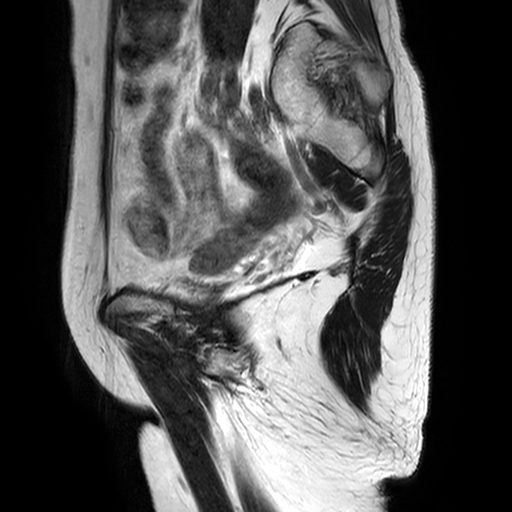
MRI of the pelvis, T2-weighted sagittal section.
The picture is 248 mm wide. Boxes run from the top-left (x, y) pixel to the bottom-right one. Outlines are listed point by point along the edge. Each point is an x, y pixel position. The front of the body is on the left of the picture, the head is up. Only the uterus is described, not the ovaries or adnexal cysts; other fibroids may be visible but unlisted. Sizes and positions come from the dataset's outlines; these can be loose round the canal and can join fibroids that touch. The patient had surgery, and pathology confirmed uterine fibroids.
The plane lies through the lateral part of the uterus.
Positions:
- Uterus: outline 232,228 259,228 266,232 259,244 242,255 229,271 222,274 191,272 189,258 193,250 210,241 219,230